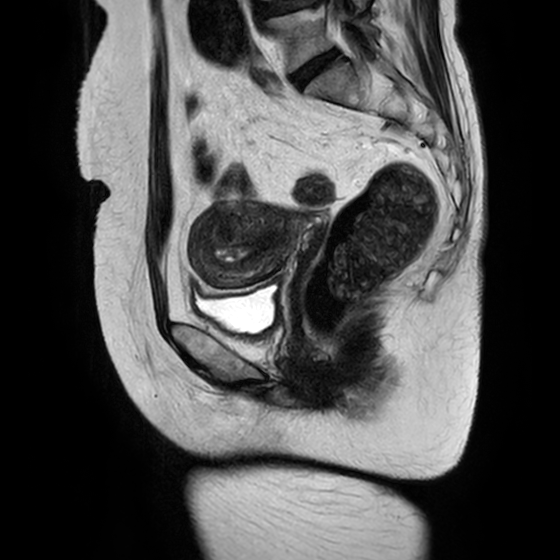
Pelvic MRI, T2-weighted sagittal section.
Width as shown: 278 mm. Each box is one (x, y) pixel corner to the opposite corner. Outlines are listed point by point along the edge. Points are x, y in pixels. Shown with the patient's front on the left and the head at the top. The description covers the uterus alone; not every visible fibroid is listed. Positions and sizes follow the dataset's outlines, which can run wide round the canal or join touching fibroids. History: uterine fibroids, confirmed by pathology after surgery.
Level: through the body of the uterus and its endometrium. A 1.1 x 0.9 cm fibroid is seen in the posterior body. It is hypointense to the myometrium on T2.
On this image:
- Whole uterus: outline 243,198 286,208 296,221 296,248 267,280 239,289 212,288 188,261 191,224 216,200
- Endometrial canal: outline 237,244 252,244 261,247 257,251 244,257 232,260 220,259 215,253 215,251 221,247 233,246
- Fibroid: box (216, 223) to (235, 244)